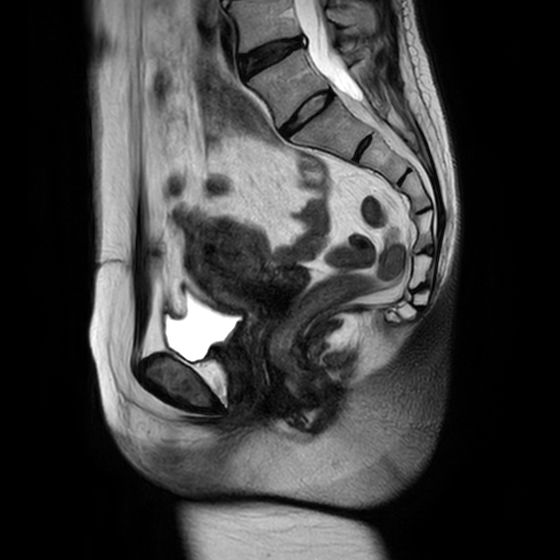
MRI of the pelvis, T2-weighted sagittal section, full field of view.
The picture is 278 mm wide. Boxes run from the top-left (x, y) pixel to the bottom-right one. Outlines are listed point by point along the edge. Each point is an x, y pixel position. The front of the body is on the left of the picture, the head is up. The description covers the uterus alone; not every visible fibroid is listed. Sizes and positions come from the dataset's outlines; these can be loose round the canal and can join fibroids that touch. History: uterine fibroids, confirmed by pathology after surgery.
The slice passes through the myometrium, at the margin of the endometrial canal. This slice shows at least two leiomyomas. Leiomyoma 1 at (188, 260): 8 x 6 mm, intramural/subserosal, at the anterior fundus. Leiomyoma 2 at (209, 247): 7 x 5 mm, intramural.